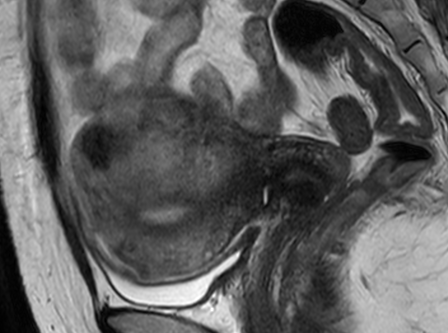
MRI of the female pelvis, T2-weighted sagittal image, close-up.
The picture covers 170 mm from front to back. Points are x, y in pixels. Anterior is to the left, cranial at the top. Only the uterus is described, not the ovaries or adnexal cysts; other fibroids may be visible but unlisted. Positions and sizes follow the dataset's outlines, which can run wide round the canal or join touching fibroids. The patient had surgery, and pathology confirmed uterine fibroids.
This image runs through the endometrial and endocervical canals. The uterus is anteverted. The uterus is 10.5 x 7.5 cm on this image, myomas included. Two myomas are recorded on this image. Myoma 1 at (96, 141): 1.7 x 1.2 cm, intramural, in the posterior fundus, T2 hypointense to the myometrium. Myoma 2 at (144, 270): 5 x 4 mm, intramural/subserosal, at the anterior fundus.